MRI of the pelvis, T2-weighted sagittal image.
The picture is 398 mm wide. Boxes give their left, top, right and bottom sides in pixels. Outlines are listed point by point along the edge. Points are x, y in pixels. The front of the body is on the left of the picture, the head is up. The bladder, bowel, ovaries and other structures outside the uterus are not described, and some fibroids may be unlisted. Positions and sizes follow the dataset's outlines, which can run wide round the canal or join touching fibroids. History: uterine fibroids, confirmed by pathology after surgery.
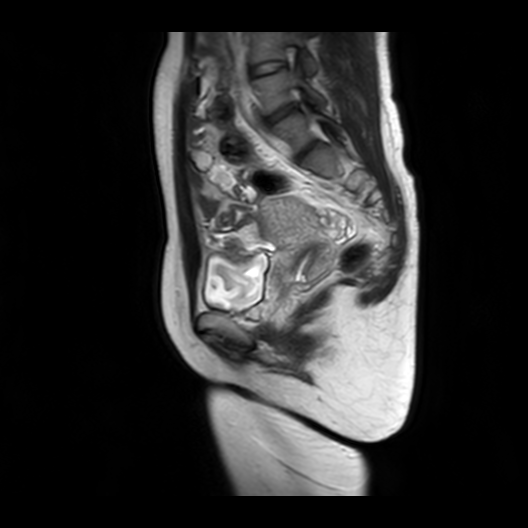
The slice passes through the endocervical canal, with the endometrium out of plane. A 6 mm nabothian cyst is seen.
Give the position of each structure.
The uterus with any fibroids lies at outline (291, 195) (315, 209) (317, 222) (334, 247) (331, 267) (309, 282) (281, 279) (283, 267) (277, 255) (278, 247) (261, 237) (259, 230) (261, 201).
The endocervical canal is seen at outline (309, 251) (311, 251) (308, 257) (309, 264) (306, 269) (302, 272) (301, 275) (302, 280) (296, 281) (293, 279) (293, 274) (296, 269) (296, 266) (300, 259) (303, 259).
Nabothian cyst: box left=302, top=275, right=305, bottom=281.